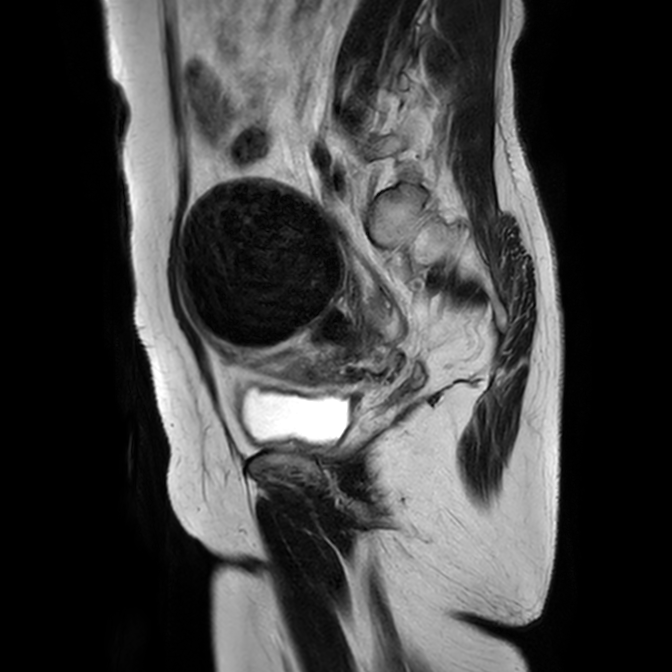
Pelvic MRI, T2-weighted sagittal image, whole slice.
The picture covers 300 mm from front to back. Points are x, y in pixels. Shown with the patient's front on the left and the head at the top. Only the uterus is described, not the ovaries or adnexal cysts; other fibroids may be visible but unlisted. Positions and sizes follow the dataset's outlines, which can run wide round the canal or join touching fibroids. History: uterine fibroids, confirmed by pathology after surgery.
Level: through the lateral part of the uterus. This slice shows at least two leiomyomas. Leiomyoma 1 at (260, 264): 7.8 x 7.4 cm, intramural/subserosal. Leiomyoma 2 at (338, 327): 2.0 x 1.7 cm, intramural. Both are T2 hypointense to the myometrium. Leiomyoma 1 bulges the serosal contour.